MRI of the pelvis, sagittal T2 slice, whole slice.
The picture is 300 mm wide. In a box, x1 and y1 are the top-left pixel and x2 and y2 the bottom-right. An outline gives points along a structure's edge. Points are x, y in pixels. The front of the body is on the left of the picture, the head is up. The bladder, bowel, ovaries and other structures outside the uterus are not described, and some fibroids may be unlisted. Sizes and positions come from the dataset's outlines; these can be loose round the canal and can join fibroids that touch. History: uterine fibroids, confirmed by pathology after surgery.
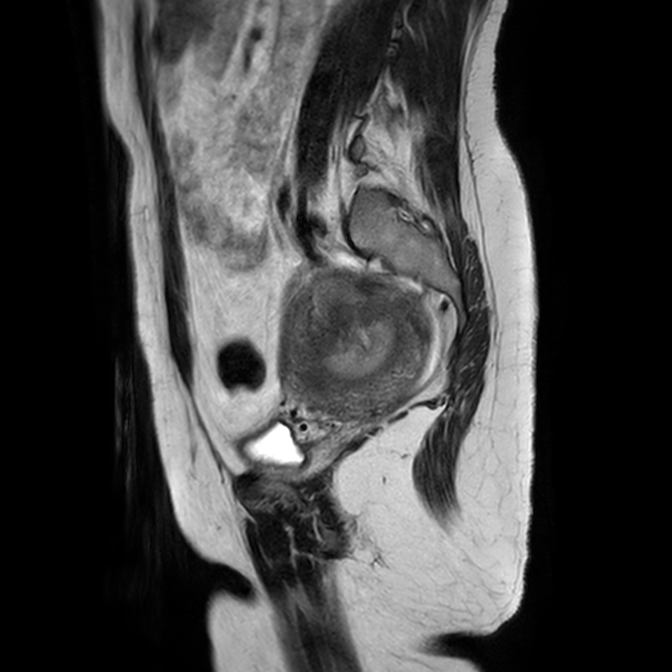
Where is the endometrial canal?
Box x1=323 y1=325 x2=390 y2=375.
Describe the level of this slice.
The slice passes through the endometrial canal.
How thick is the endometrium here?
The endometrium is about 10 mm thick on this image.